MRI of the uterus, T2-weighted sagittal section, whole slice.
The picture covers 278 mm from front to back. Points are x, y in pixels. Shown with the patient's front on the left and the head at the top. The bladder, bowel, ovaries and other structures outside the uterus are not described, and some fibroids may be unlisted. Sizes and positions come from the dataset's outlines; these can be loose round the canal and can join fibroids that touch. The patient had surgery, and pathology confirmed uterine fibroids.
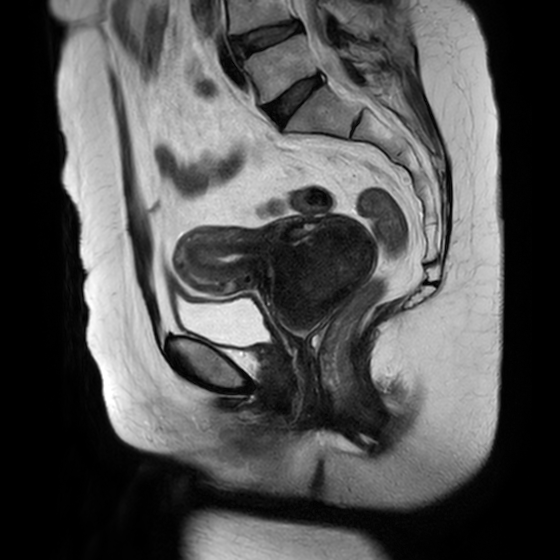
This image runs through the uterine canal. A 62 x 46 mm fibroid is seen.
The myometrium lies at (247, 272).
The uterine canal (part 1) is seen at (211, 258).
The uterine canal (part 2) is seen at (298, 233).
Fibroid: (312, 275).